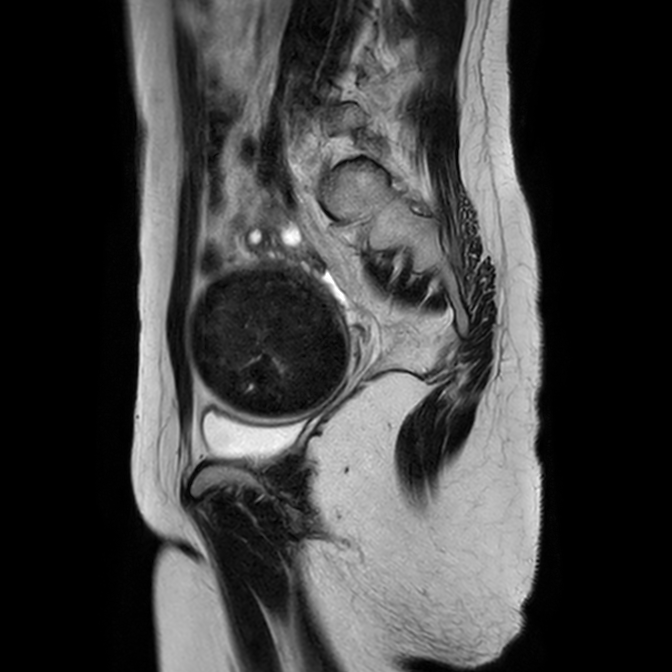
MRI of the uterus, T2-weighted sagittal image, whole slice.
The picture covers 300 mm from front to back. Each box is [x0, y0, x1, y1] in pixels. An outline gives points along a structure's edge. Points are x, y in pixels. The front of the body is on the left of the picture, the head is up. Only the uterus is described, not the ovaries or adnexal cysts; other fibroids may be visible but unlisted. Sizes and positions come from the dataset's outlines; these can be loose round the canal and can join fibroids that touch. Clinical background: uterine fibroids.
The slice passes through the lateral part of the uterus. A 73 x 63 mm intramural/subserosal leiomyoma is seen. It bulges the serosal contour. It is T2 hypointense to the myometrium.
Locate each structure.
The whole uterus lies at box [188, 261, 350, 418].
The leiomyoma is seen at box [192, 271, 345, 415].